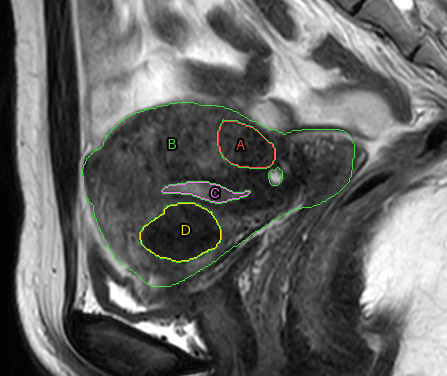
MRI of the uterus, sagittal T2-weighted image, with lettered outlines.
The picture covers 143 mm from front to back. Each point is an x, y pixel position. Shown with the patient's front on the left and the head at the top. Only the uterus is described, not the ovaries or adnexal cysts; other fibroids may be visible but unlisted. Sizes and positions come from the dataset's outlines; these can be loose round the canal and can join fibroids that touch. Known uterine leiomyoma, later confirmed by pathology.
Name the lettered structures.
A: fibroid 2
B: myometrium
C: endometrial canal
D: fibroid 1
The slice passes through the body of the uterus and its endometrium. At least two fibroids are seen. Fibroid 1 at (185, 231): 26 x 19 mm, in the anterior uterine body, T2 hypointense to the myometrium. Fibroid 2 at (243, 146): 21 x 14 mm, intramural, at the posterior isthmus. There is a nabothian cyst of 6 mm.